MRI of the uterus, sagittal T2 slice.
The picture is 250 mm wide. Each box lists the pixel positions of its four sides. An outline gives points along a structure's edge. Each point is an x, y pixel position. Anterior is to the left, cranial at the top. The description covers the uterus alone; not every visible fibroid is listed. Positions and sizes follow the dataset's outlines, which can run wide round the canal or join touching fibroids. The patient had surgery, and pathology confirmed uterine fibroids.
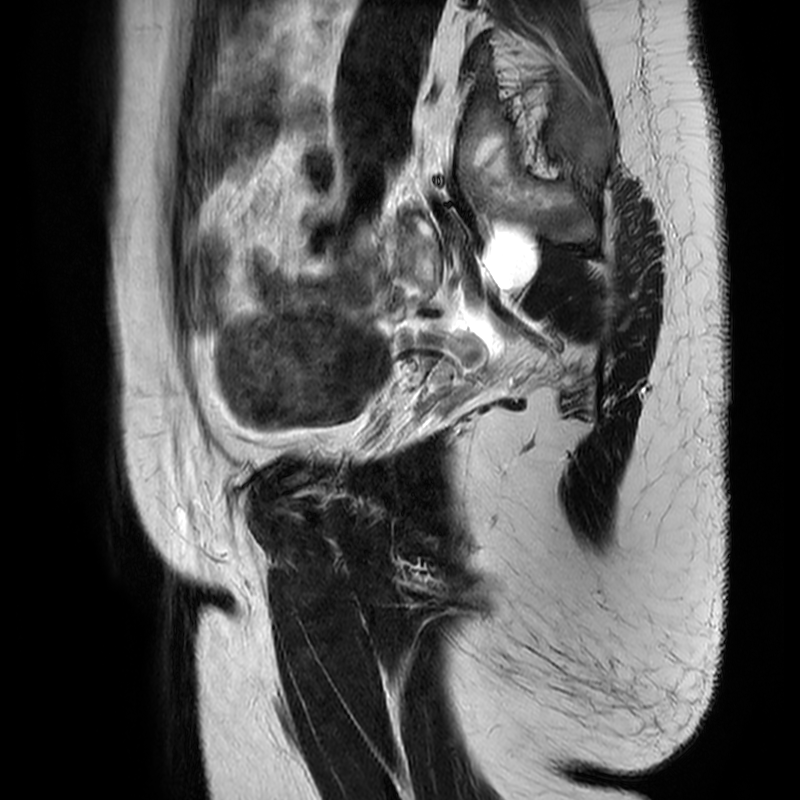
This image runs through fibroid tissue at the edge of the uterus. A 56 x 43 mm fibroid is seen.